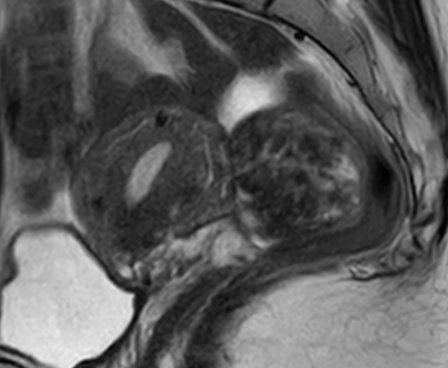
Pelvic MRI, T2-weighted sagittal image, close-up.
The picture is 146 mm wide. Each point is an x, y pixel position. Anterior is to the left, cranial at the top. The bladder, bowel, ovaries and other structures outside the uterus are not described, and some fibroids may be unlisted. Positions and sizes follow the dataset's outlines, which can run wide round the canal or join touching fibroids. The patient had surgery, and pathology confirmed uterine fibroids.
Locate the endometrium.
(145, 171).
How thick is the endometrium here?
The endometrium is about 7 mm thick on this image.
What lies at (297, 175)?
Fibroid.
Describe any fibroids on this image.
A subserosal fibroid off the posterior body and fundus measures 5.1 x 4.9 cm. More than half of it projects beyond the myometrium. It has heterogeneous T2 signal.
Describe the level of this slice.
This image runs through the body of the uterus and its endometrium.